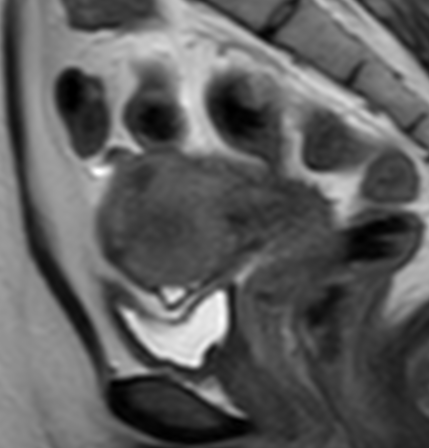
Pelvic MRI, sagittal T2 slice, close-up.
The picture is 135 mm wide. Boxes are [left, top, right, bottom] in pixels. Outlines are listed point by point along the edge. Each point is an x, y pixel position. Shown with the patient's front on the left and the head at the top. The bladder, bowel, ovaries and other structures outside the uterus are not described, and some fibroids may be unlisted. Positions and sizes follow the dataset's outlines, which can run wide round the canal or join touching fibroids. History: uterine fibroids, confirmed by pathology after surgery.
This image runs through the lateral part of the uterus. At least three myomas are seen. Myoma 1 at (140, 178): 10 x 6 mm, intramural. Myoma 2 at (236, 219): 7 x 6 mm, intramural. Myoma 3 at (114, 253): 8 x 5 mm, intramural.